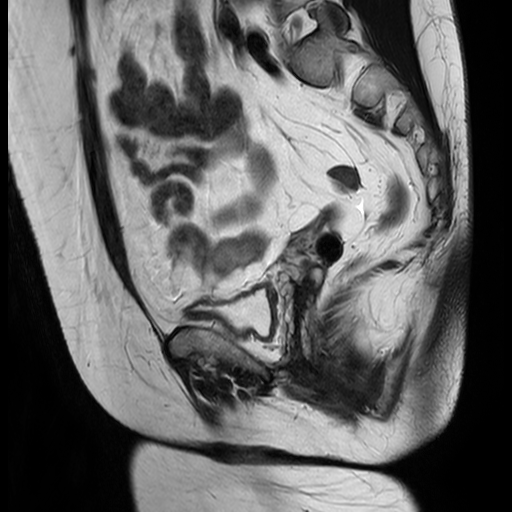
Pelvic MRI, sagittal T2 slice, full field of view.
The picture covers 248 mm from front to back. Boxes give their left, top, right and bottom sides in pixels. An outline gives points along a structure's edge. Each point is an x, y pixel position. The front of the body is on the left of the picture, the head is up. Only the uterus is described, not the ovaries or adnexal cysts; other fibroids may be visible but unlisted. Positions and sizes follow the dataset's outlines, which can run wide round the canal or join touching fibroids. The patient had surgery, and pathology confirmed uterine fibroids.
The plane lies through the lateral part of the uterus, away from the endometrium. A 1.6 x 1.4 cm leiomyoma is seen at (329, 246). It is hypointense to the myometrium on T2.